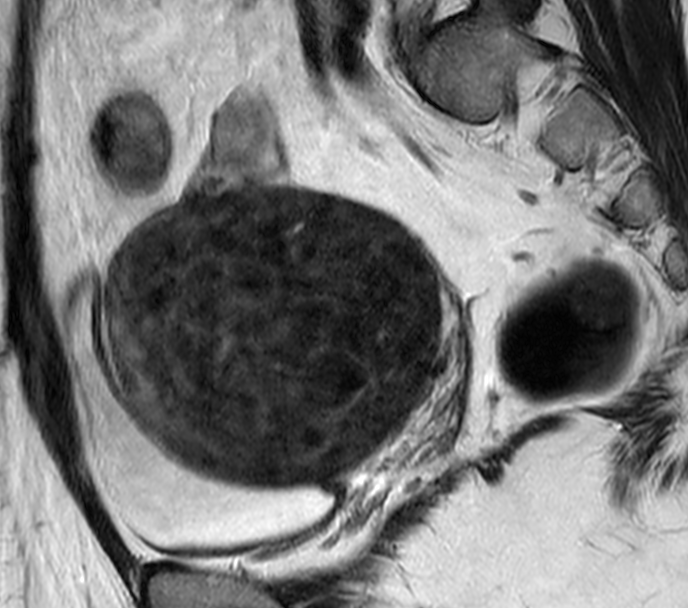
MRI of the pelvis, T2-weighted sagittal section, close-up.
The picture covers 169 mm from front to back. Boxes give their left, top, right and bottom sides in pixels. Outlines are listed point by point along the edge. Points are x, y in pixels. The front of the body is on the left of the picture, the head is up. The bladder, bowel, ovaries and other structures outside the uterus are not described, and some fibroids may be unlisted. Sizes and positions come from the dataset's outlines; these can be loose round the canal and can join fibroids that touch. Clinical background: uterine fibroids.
Level: through fibroid tissue at the edge of the uterus. A leiomyoma measures 84 x 75 mm. It is hypointense to the myometrium on T2.
The leiomyoma is seen at box left=108, top=190, right=441, bottom=484.